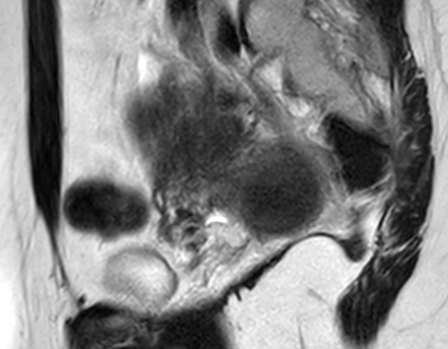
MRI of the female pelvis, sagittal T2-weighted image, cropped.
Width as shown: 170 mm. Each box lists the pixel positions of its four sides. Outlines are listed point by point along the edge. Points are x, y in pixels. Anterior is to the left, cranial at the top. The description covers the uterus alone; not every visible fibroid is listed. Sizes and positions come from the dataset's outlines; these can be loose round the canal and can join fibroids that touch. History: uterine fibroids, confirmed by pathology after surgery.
The slice passes through the lateral part of the uterus, away from the endometrium. A fibroid measures 3.2 x 2.6 cm. It is hypointense to the myometrium on T2.